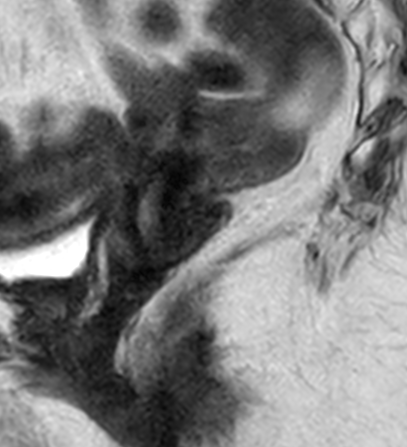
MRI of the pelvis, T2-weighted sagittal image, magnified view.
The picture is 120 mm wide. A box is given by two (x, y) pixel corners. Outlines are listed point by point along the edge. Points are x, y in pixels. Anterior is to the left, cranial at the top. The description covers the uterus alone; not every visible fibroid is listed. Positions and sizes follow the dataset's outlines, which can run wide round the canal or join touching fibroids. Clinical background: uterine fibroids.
The slice passes through the endocervical canal and the edge of the endometrial canal. A myoma in the anterior body at (190, 118) measures 1.0 x 0.8 cm.